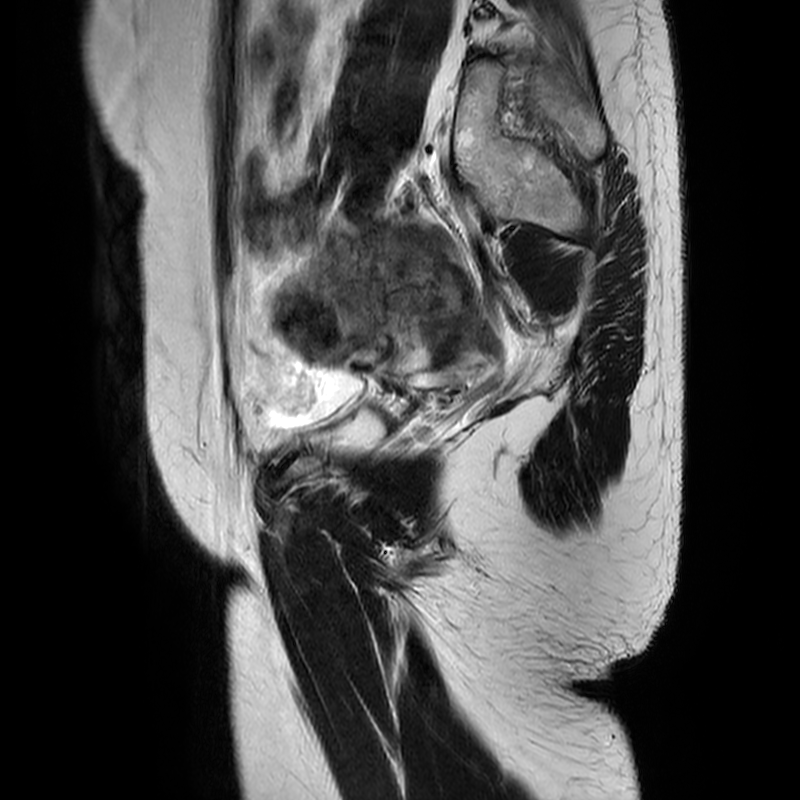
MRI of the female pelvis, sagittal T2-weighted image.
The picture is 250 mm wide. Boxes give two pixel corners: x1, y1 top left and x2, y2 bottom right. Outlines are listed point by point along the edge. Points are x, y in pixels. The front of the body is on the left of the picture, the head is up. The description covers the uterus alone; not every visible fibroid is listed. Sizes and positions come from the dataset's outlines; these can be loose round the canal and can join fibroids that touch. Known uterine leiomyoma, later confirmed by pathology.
This image runs through the lateral part of the uterus, away from the endometrium. This slice shows at least two leiomyomas. Leiomyoma 1: 2.2 x 2.1 cm, intramural/subserosal. Leiomyoma 2: 1.5 x 0.8 cm. Both are hypointense to the myometrium on T2. Leiomyoma 1 lies mostly within the myometrium and has a subserosal part.
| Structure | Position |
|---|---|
| uterus | box x1=270 y1=220 x2=507 y2=393 |
| leiomyoma 1 | box x1=275 y1=293 x2=343 y2=356 |
| leiomyoma 2 | box x1=430 y1=328 x2=462 y2=368 |